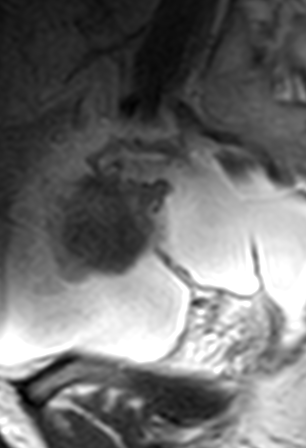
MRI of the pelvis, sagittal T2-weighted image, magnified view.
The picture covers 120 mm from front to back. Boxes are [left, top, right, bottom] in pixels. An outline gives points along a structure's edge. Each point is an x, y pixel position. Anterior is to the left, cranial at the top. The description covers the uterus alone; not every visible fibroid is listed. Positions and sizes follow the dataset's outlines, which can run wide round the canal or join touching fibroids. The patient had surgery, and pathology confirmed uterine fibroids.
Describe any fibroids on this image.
A 4.8 x 4.1 cm fibroid is seen.
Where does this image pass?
The slice passes through a fibroid, away from the endometrium.
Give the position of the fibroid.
Box [61, 174, 166, 271].